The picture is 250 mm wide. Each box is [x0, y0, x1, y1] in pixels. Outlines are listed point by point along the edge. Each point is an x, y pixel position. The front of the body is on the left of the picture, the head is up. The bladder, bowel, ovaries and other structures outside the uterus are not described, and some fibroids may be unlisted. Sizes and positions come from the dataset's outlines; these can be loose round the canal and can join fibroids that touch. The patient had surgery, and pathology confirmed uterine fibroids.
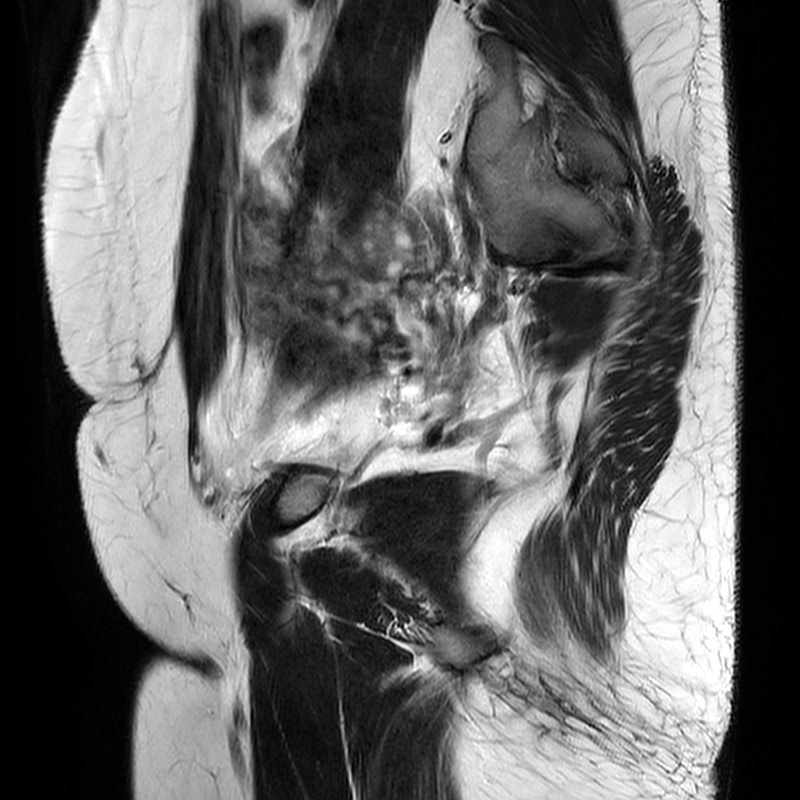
MRI of the uterus, T2-weighted sagittal section, full field of view.
This image runs through the lateral part of the uterus, away from the endometrium.
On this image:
- Uterus with any fibroids: outline 262,186 328,217 393,294 390,356 360,389 310,387 250,330 234,236 243,195